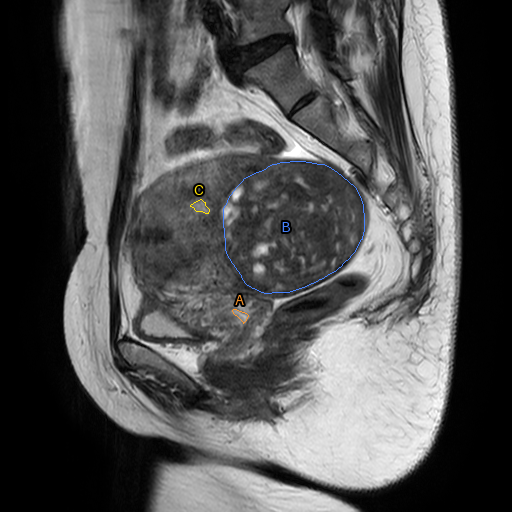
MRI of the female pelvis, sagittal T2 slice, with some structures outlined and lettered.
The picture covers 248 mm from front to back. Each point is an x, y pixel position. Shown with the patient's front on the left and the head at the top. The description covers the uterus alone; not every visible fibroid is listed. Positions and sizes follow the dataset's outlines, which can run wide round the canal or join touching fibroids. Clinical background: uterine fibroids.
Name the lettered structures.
A: endocervical canal
B: fibroid
C: endometrium
This image runs through the endometrial and endocervical canals. There is a 7.1 x 6.3 cm subserosal fibroid.